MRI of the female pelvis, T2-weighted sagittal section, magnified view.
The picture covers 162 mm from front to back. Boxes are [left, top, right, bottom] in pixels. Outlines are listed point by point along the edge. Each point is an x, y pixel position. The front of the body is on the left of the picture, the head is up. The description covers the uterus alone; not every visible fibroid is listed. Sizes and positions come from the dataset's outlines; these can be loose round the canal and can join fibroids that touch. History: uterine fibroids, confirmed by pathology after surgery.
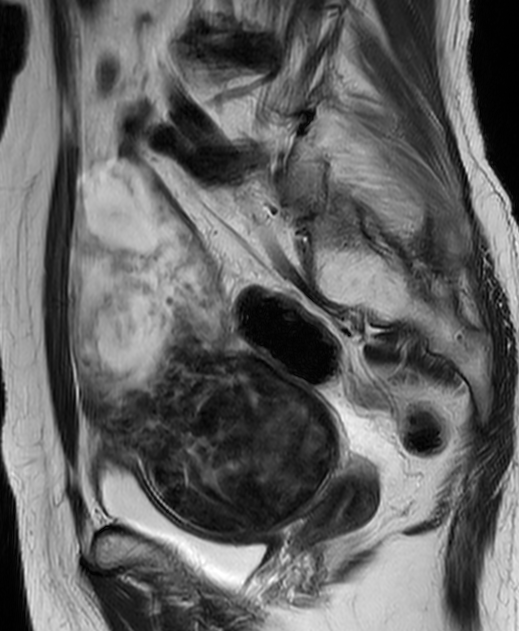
The plane lies through the uterine canal. There is a 12.9 x 7.3 cm fibroid. It has heterogeneous T2 signal.